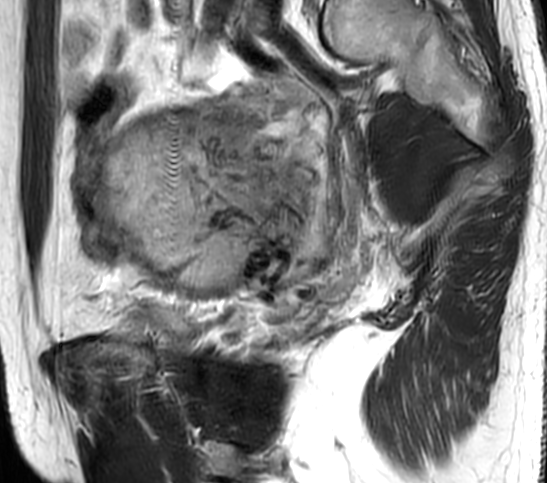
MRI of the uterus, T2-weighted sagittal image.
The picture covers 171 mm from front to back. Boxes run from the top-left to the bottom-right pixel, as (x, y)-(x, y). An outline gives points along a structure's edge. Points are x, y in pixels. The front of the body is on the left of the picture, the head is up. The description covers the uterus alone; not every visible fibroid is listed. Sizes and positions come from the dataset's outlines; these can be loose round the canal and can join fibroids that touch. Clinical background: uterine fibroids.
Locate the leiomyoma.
Box (102, 127)-(256, 288).
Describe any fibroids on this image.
A leiomyoma measures 5.7 x 4.0 cm. It is larger on neighboring slices. It is of intermediate signal on T2.
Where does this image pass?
The slice passes through the lateral part of the uterus.